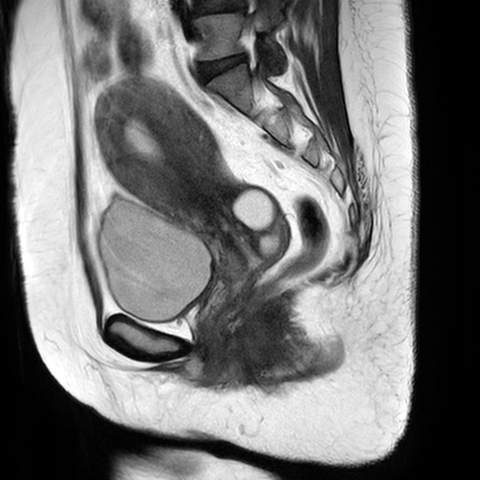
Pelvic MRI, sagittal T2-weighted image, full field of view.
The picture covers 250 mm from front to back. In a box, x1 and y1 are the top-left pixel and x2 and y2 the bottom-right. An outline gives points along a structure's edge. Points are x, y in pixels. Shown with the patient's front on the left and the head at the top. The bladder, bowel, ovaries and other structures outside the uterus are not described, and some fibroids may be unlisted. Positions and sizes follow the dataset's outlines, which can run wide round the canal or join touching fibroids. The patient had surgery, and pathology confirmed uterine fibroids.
The plane lies along the endocervical canal and up the endometrial canal. The uterus lies anteverted. There are nabothian cysts, up to 2.5 cm.
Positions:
- Uterus: box x1=95 y1=78 x2=288 y2=280
- Endometrium: box x1=124 y1=118 x2=163 y2=154
- Endocervical canal: outline 238,233 247,239 255,254 261,259 261,262 251,270 250,259 240,246
- Nabothian cyst 1: box x1=233 y1=189 x2=277 y2=230
- Nabothian cyst 2: box x1=259 y1=234 x2=279 y2=255